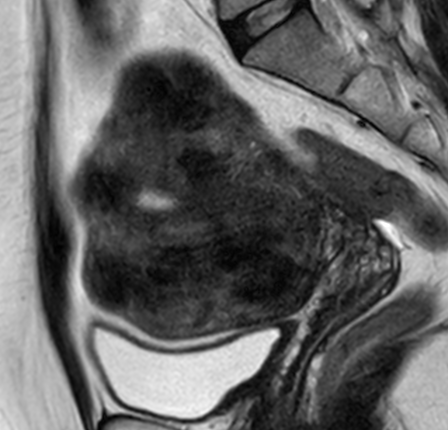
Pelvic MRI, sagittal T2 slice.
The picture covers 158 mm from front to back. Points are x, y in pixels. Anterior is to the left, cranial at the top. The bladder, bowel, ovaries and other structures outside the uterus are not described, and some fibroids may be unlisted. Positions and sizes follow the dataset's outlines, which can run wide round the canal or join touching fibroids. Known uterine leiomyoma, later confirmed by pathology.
The slice passes through the endometrial canal. This slice shows at least seven myomas. Myoma 1 at (181, 98): 37 x 31 mm, intramural/subserosal, in the posterior fundus. Myoma 2 at (111, 275): 22 x 19 mm, intramural, at the anterior fundus. Myoma 3 at (270, 280): 27 x 14 mm, in the anterior uterine body. Myoma 4 at (173, 263): 21 x 16 mm, in the anterior uterine body. Myoma 5 at (103, 188): 19 x 18 mm, at the fundus. Myoma 6 at (226, 253): 21 x 14 mm, intramural, in the anterior body. Myoma 7 at (198, 164): 16 x 13 mm, in the posterior uterine body. All are hypointense to the myometrium on T2. Myoma 1 lies mostly within the myometrium and has a subserosal part.